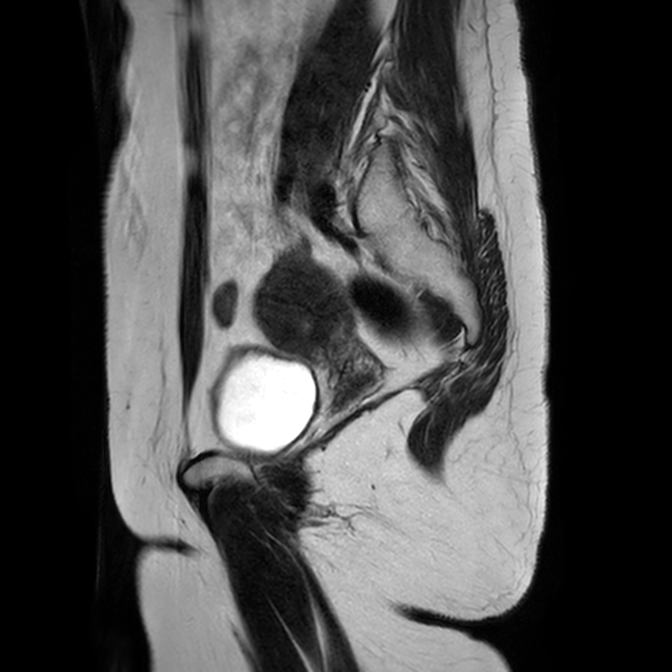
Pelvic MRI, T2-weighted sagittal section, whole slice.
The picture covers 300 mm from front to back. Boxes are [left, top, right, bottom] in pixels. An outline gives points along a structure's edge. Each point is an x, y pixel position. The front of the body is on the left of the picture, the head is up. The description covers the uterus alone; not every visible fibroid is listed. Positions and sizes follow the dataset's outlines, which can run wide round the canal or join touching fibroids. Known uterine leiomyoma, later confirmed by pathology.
This image runs through the lateral part of the uterus. A 36 x 31 mm intramural fibroid is seen. It is hypointense to the myometrium on T2.